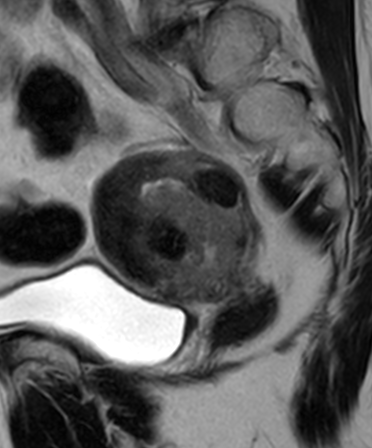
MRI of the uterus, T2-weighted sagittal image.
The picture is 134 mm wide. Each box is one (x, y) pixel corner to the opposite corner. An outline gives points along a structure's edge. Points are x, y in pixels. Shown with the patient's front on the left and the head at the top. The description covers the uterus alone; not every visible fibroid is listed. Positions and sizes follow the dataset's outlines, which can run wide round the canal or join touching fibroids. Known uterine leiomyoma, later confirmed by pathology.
The plane lies through the uterine canal. At least three myomas are seen. Myoma 1 at (165, 238): 18 x 14 mm, T2 hypointense to the myometrium. Myoma 2 at (213, 184): 19 x 12 mm, T2 hypointense to the myometrium. Myoma 3 at (240, 242): 4 x 4 mm.